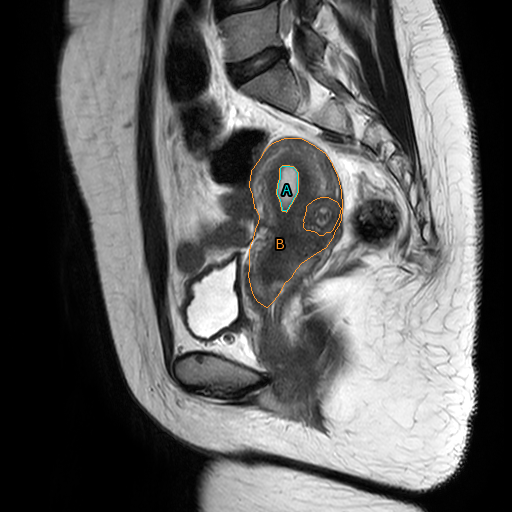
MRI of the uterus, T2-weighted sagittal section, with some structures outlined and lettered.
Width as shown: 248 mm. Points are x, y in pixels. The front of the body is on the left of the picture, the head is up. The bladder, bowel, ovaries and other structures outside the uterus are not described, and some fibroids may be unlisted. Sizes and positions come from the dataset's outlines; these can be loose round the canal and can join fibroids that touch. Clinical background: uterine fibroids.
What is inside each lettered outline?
A: endometrium
B: myometrium
The slice passes through the endometrial canal. A 2.0 x 1.7 cm leiomyoma is seen in the posterior body just above the isthmus at (322, 214). It is T2 isointense to the myometrium.